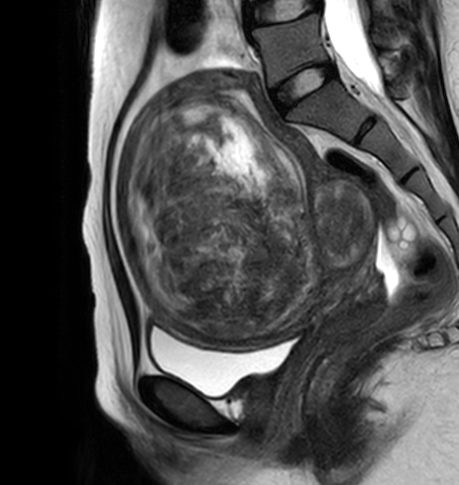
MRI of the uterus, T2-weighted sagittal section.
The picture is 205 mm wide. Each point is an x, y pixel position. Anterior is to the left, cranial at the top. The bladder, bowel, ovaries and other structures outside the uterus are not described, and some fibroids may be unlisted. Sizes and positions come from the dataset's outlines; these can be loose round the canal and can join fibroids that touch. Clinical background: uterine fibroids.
Level: through the endometrial canal. Two leiomyomas are recorded on this image. Leiomyoma 1: 110 x 83 mm, transmural (submucosal/subserosal), in the anterior uterine body, heterogeneous T2 signal. Leiomyoma 2: 39 x 29 mm, in the posterior body just above the isthmus.
Structures:
- Cervical stroma: (342, 300)
- Endometrium: (240, 94)
- Leiomyoma 1: (218, 208)
- Leiomyoma 2: (345, 226)